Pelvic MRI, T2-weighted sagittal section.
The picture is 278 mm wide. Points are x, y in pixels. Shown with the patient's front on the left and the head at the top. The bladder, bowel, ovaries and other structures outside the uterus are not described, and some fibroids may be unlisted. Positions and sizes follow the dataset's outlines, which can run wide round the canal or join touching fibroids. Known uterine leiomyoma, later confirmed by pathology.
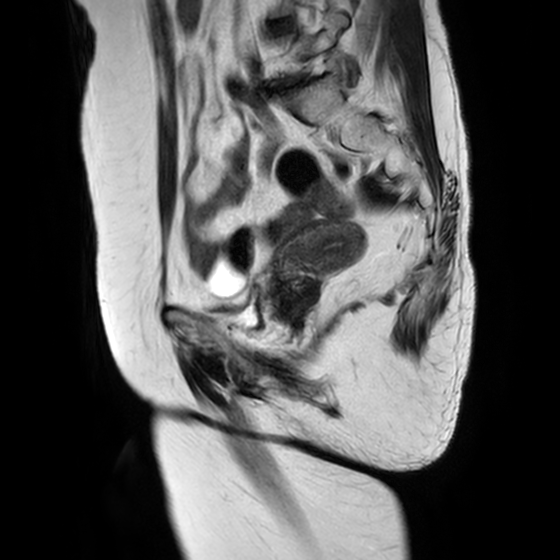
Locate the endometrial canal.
(331, 245).
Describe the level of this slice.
Level: through the myometrium, at the margin of the endometrial canal.